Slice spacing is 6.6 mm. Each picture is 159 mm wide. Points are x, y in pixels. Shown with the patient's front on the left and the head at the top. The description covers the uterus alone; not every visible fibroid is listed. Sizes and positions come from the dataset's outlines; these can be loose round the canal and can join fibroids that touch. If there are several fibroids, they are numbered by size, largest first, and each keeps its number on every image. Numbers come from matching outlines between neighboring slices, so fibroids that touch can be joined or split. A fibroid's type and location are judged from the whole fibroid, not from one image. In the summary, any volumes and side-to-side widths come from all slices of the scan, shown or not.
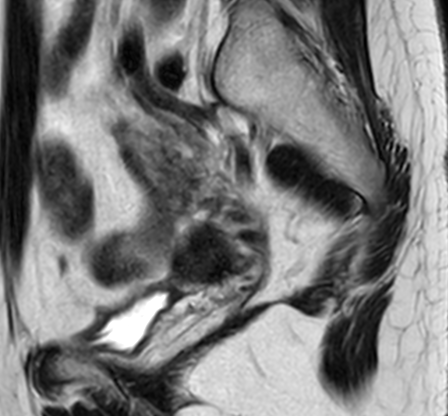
MRI of the uterus: 9 sagittal T2-weighted images, ordered from the patient's left to right.
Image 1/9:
This image runs through a fibroid, away from the endometrium. One fibroid is recorded on this image. Fibroid 2 at (206, 257): 2.1 x 1.8 cm, intramural.
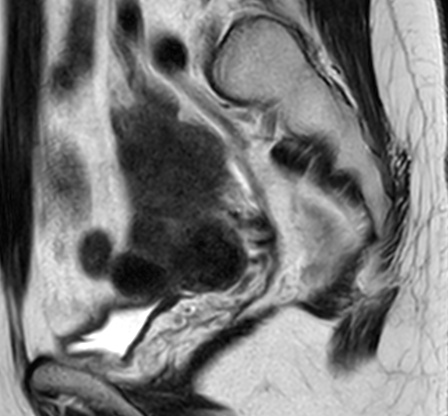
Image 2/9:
The slice passes through the left lateral part of the uterus. At least four fibroids are seen. Fibroid 1 at (131, 276): 1.8 x 1.6 cm, intramural/subserosal, low in the anterior body, near the isthmus, T2 hypointense to the myometrium. Fibroid 2 at (209, 259): 2.2 x 2.2 cm, intramural. Fibroid 4 at (145, 232): 1.1 x 1.0 cm, intramural, in the anterior body. Fibroid 5 at (130, 155): 1.1 x 0.9 cm, intramural/subserosal, at the anterior fundus, T2 hypointense to the myometrium.
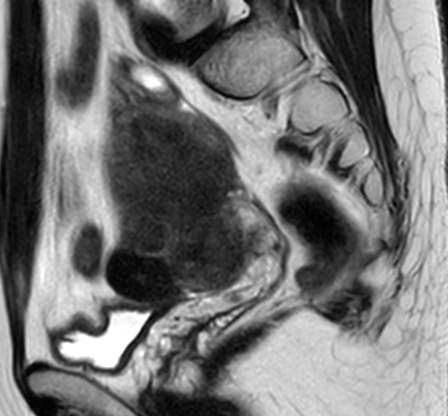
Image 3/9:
The plane lies through the edge of the endometrial canal. At least three fibroids are seen. Fibroid 1 at (135, 278): 2.5 x 1.8 cm, intramural/subserosal, in the anterior body just above the isthmus, T2 hypointense to the myometrium. Fibroid 2 at (208, 255): 2.3 x 2.1 cm, intramural, T2 isointense to the myometrium. Fibroid 4 at (149, 236): 1.5 x 1.3 cm, intramural, in the anterior body, T2 isointense to the myometrium.
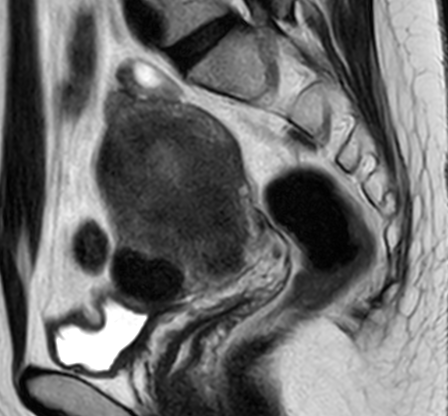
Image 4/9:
This image runs through the endometrial canal. Two fibroids are recorded on this image. Fibroid 1 at (147, 279): 2.7 x 1.9 cm, intramural/subserosal, low in the anterior body, near the isthmus, T2 hypointense to the myometrium. Fibroid 2 at (222, 255): 1.8 x 1.8 cm, intramural, T2 isointense to the myometrium. Fibroid 1 lies mostly within the myometrium and has a subserosal part.
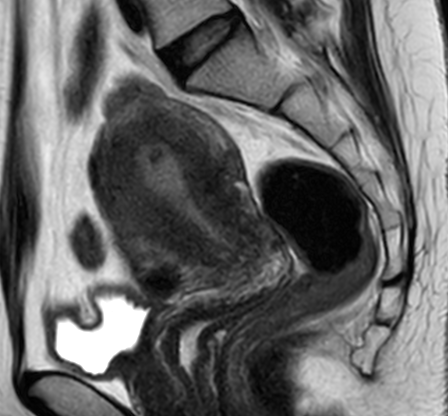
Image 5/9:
The plane lies through the body of the uterus and its endometrium. This slice shows at least two fibroids. Fibroid 1 at (156, 275): 2.0 x 1.6 cm, intramural/subserosal, in the anterior body just above the isthmus. Fibroid 8 at (158, 151): 6 x 3 mm, submucosal.
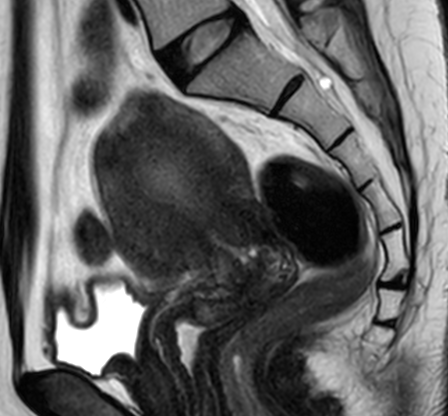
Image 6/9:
Level: through the endometrial canal. At least two fibroids are seen. Fibroid 6 at (109, 154): 1.2 x 0.9 cm, intramural/subserosal, at the anterior fundus, T2 hypointense to the myometrium. Fibroid 7 at (152, 110): 9 x 7 mm, intramural, in the fundus. A 4 mm nabothian cyst is seen.
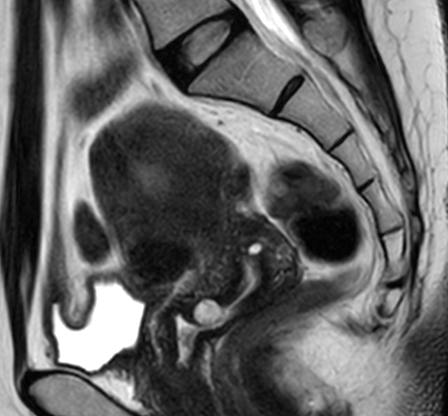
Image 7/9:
Level: through the endometrial and endocervical canals. At least one fibroid is seen. Fibroid 3 at (165, 261): 2.3 x 1.7 cm, intramural/subserosal, in the anterior body just above the isthmus, T2 hypointense to the myometrium. There are nabothian cysts, up to 1.0 cm.
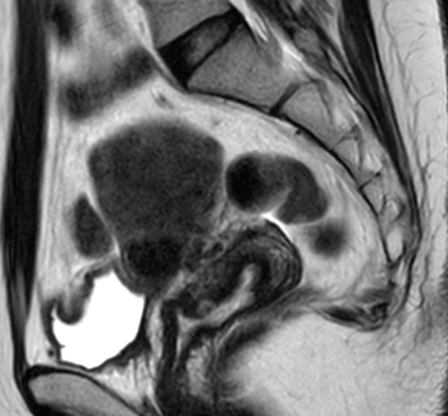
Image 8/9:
This image runs through the endocervical canal, with the endometrium out of plane. One fibroid is recorded on this image. Fibroid 3 at (152, 261): 2.0 x 1.6 cm, intramural/subserosal, in the anterior body just above the isthmus, T2 hypointense to the myometrium.
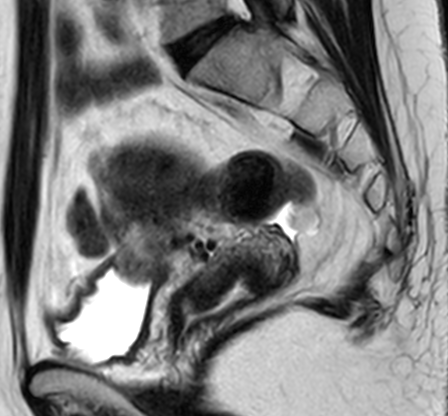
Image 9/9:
The plane lies through the endocervical canal, with the endometrium out of plane.
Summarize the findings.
- Anteverted uterus.
- The uterus measures 8.9 x 6.2 cm on its largest sagittal section.
- At least eight fibroids are recorded.
- Fibroid 1, the largest (image 4): 2.7 x 1.9 cm, intramural/subserosal, in the anterior body just above the isthmus, T2 hypointense to the myometrium.
- Fibroid 2 (image 3): 2.3 x 2.1 cm, intramural, T2 isointense to the myometrium.
- Fibroid 3 (image 7): 2.3 x 1.7 cm, intramural/subserosal, low in the anterior body, near the isthmus, T2 hypointense to the myometrium.
- Nabothian cysts are present, up to 1.0 cm.